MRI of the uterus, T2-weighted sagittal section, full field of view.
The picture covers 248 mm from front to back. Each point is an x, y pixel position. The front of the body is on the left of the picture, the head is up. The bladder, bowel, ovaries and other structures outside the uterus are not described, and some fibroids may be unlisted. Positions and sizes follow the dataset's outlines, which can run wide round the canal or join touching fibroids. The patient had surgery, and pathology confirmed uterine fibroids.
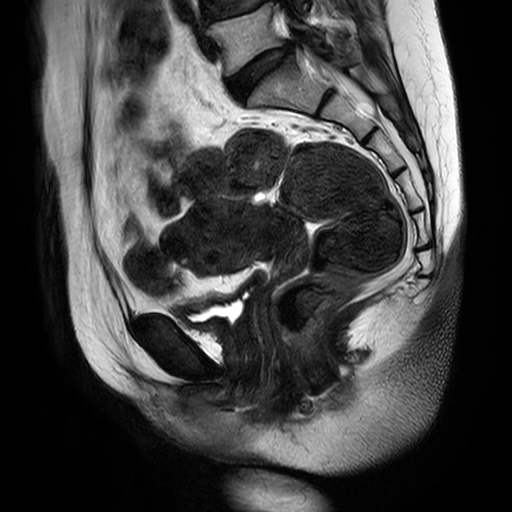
The plane lies through the lateral part of the uterus. This slice shows at least four leiomyomas. Leiomyoma 1 at (176, 246): 1.3 x 1.2 cm, intramural, T2 hypointense to the myometrium. Leiomyoma 2 at (213, 258): 9 x 7 mm, intramural. Leiomyoma 3 at (198, 220): 1.1 x 0.7 cm. Leiomyoma 4 at (238, 213): 4 x 4 mm, intramural.